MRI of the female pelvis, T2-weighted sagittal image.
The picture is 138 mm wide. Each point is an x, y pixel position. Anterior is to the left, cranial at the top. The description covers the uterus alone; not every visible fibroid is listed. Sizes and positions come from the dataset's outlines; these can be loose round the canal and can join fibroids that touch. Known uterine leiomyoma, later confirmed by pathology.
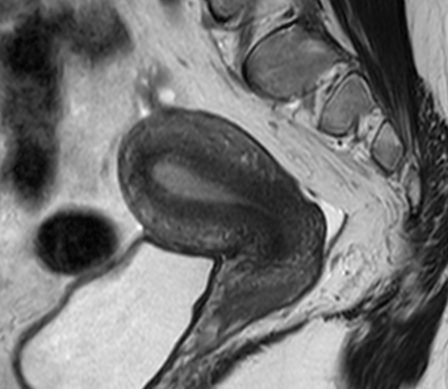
This image runs through the endometrial canal. The endometrium is about 8 mm thick on this image.
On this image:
- Cervical stroma: (268, 250)
- Endometrium: (175, 176)